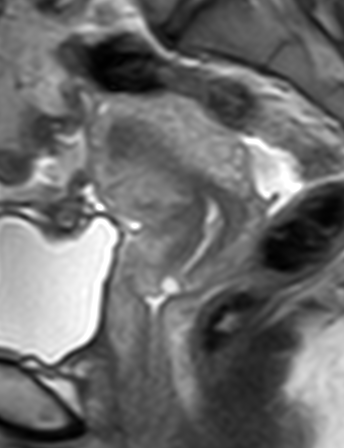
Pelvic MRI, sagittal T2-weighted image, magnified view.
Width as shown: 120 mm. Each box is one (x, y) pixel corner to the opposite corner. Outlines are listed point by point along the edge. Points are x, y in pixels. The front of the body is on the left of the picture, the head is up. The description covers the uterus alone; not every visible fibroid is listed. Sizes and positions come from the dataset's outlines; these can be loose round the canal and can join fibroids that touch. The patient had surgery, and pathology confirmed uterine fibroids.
The slice passes through the cervix and its canal but beside the endometrium. There is a 1.4 x 1.0 cm fibroid. It is larger on neighboring slices. It is T2 hypointense to the myometrium. There is a nabothian cyst of 8 mm.
The whole uterus lies at outline 163,94 189,100 243,146 250,187 265,202 265,226 233,274 198,289 139,295 122,280 120,267 129,237 142,226 102,200 87,124 109,98.
Endocervical canal: outline 202,191 222,211 222,228 211,246 183,274 183,267 204,239 202,230 207,217 207,200.
Fibroid: outline 118,126 131,126 135,137 131,148 122,157 109,159 109,133 111,129.
The nabothian cyst lies at box (160, 275) to (181, 292).